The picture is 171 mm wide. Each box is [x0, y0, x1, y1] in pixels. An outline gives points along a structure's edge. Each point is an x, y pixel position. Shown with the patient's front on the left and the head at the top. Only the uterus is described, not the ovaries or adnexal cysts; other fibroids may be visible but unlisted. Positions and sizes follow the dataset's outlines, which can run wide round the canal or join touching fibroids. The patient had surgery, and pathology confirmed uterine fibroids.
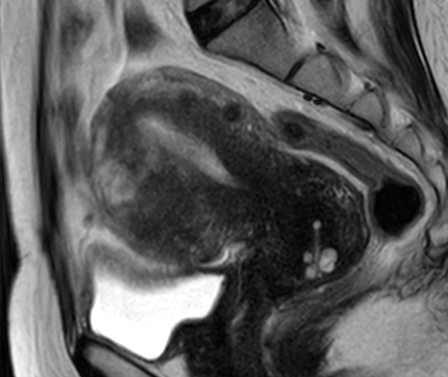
MRI of the pelvis, sagittal T2-weighted image.
This image runs along the endocervical canal and up the endometrial canal. In this plane the uterus measures 114 x 73 mm, fibroids included. This slice shows at least two fibroids. Fibroid 1 at (210, 250): 12 x 10 mm, intramural/subserosal, in the anterior body. Fibroid 2 at (233, 112): 9 x 8 mm, intramural, in the posterior body. Fibroid 1 bulges the serosal contour. Endometrial thickness is about 8 mm here. There are nabothian cysts, up to 9 mm.